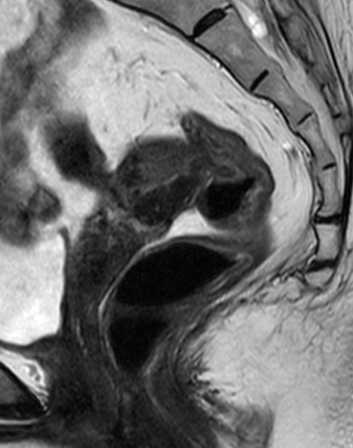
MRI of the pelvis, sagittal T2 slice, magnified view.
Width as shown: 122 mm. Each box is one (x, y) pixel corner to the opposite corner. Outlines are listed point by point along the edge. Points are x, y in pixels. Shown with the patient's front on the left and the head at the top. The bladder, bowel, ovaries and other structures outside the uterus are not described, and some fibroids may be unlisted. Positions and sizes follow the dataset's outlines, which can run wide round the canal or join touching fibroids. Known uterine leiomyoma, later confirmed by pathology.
The plane lies through the lateral part of the uterus, away from the endometrium. Two myomas are recorded on this image. Myoma 1: 2.5 x 1.4 cm. Myoma 2: 1.1 x 0.9 cm, intramural. Both are hypointense to the myometrium on T2. This slice cuts myoma 1 off-center.
On this image:
- Whole uterus: outline 146,136 199,143 209,155 206,176 162,237 140,245 104,292 91,305 80,305 67,277 77,242 87,220 104,206 109,175
- Myoma 1: outline 179,178 192,179 196,186 186,209 160,225 143,225 137,223 133,204 146,200 150,189 160,188
- Myoma 2: box (120, 158) to (143, 188)